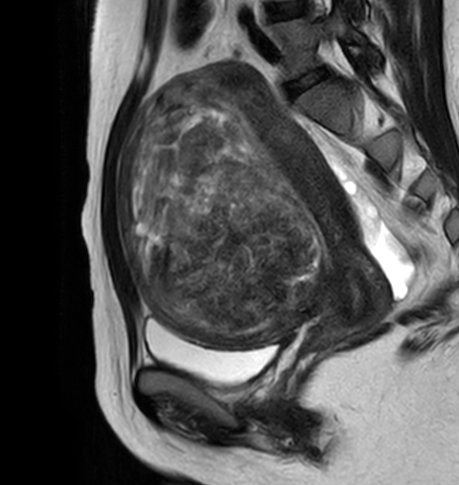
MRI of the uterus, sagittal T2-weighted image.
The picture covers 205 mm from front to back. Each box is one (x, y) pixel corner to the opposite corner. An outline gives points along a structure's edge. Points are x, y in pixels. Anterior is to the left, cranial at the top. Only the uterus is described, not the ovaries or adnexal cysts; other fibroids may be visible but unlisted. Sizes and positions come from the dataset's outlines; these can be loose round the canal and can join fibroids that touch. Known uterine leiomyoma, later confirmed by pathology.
The slice passes through the endocervical canal, with the endometrium out of plane. A myoma measures 110 x 86 mm. It has heterogeneous T2 signal.
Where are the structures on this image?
The uterus occupies box (119, 61) to (391, 347).
The endocervical canal occupies box (350, 277) to (360, 312).
Myoma: box (131, 102) to (327, 332).